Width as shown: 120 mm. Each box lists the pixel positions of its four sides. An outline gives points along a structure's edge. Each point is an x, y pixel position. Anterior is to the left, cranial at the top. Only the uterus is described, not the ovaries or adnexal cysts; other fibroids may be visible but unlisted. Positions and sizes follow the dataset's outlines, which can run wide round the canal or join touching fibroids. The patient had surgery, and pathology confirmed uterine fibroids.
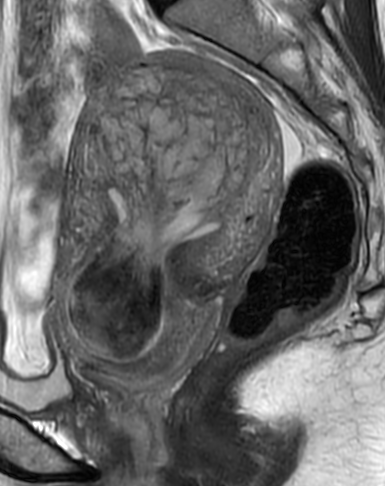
MRI of the uterus, T2-weighted sagittal image.
This image runs through the endometrial and endocervical canals. Size of the uterus in this plane: 10.4 x 6.8 cm, fibroids included. There is a 9.3 x 5.6 cm fibroid. It has heterogeneous T2 signal.
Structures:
- Uterus: outline (169, 50) (222, 65) (266, 101) (282, 135) (282, 189) (255, 253) (195, 303) (196, 326) (173, 365) (161, 375) (126, 380) (71, 357) (54, 320) (70, 142) (102, 74)
- Endometrial and endocervical canal: outline (87, 264) (69, 297) (70, 319) (77, 335) (102, 355) (129, 360) (156, 334) (162, 308) (161, 331) (157, 341) (145, 353) (130, 361) (106, 359) (89, 351) (71, 331) (66, 314) (67, 294) (72, 278)
- Endometrial canal (part 1): outline (110, 188) (117, 189) (121, 196) (121, 203) (125, 210) (125, 219) (121, 223) (109, 192)
- Endometrial canal (part 2): outline (213, 223) (219, 225) (216, 230) (206, 235) (176, 243) (207, 224)
- Fibroid: outline (147, 64) (193, 71) (230, 93) (264, 124) (269, 150) (233, 214) (164, 248) (157, 330) (133, 357) (117, 359) (78, 335) (70, 297) (126, 219) (98, 149) (95, 109) (109, 83)